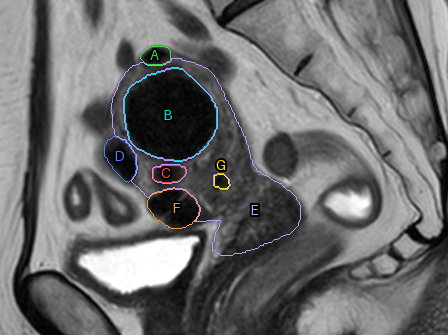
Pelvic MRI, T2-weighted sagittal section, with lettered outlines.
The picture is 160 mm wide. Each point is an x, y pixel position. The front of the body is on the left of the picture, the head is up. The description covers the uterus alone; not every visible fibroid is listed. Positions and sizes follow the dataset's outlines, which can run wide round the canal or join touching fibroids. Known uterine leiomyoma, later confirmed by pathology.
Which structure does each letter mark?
A: leiomyoma 5
B: leiomyoma 1
C: leiomyoma 4
D: leiomyoma 3
E: myometrium
F: leiomyoma 2
G: leiomyoma 6
The plane lies through the myometrium beside the endometrial canal. At least six leiomyomas are seen. Leiomyoma 1 at (168, 114): 3.5 x 3.3 cm, intramural, T2 hypointense to the myometrium. Leiomyoma 2 at (175, 209): 1.9 x 1.5 cm, intramural/subserosal, T2 hypointense to the myometrium. Leiomyoma 3 at (118, 153): 1.8 x 1.1 cm, T2 hypointense to the myometrium. Leiomyoma 4 at (167, 174): 1.2 x 0.7 cm, T2 hypointense to the myometrium. Leiomyoma 5 at (156, 54): 1.1 x 0.8 cm, subserosal, T2 hypointense to the myometrium. Leiomyoma 6 at (220, 179): 7 x 6 mm, intramural.